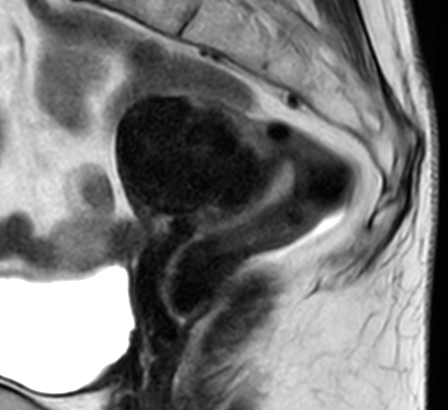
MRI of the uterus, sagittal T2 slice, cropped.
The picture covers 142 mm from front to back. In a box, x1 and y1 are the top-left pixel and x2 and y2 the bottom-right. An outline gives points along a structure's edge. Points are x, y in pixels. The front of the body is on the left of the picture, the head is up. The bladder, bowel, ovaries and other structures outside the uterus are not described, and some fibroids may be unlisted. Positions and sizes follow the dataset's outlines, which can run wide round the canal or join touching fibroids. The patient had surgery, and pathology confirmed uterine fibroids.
Findings: The slice passes through the endometrial and endocervical canals. This slice shows at least five myomas. Myoma 1: 47 x 37 mm, in the anterior isthmus, T2 hypointense to the myometrium. Myoma 2: 17 x 14 mm, at the posterior fundus, T2 hypointense to the myometrium. Myoma 3: 8 x 7 mm, intramural/subserosal, in the fundus. Myoma 4: 8 x 6 mm. Myoma 5: 7 x 5 mm, in the posterior uterine body.
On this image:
- Whole uterus: outline 146,96 218,104 263,126 284,121 345,157 353,171 338,207 299,238 238,259 160,351 149,351 138,310 146,226 126,196 115,157 121,119
- Endometrial and endocervical canal: outline 287,160 293,168 291,188 277,204 245,221 196,238 179,257 172,271 171,302 185,317 180,324 172,317 160,288 171,255 191,240 202,224 240,215 259,204 266,196 279,166
- Myoma 1: outline 146,96 183,97 223,113 254,154 245,199 213,198 169,210 133,190 115,157 115,138 121,119
- Myoma 2: outline 315,165 349,166 346,187 332,204 318,205 310,199 309,179
- Myoma 3: box x1=266 y1=121 x2=290 y2=140
- Myoma 4: box x1=171 y1=216 x2=193 y2=234
- Myoma 5: box x1=286 y1=204 x2=301 y2=223
Impression: Multiple uterine myomas, the largest 47 x 37 mm in this plane.